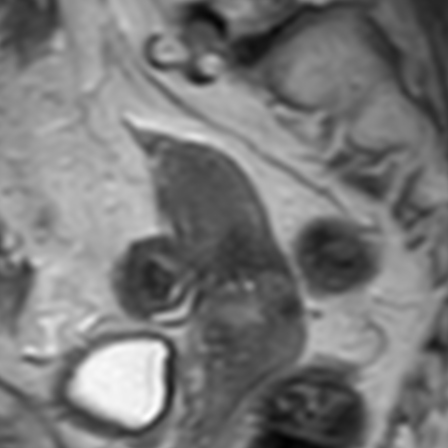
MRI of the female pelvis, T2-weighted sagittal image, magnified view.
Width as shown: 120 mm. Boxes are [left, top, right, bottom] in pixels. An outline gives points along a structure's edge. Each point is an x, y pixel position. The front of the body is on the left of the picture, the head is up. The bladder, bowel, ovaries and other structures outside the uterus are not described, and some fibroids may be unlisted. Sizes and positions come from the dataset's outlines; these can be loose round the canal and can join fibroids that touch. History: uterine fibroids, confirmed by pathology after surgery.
Level: through the myometrium beside the endometrial canal. A 6 x 5 mm intramural/subserosal leiomyoma is seen at (291, 305). It bulges the serosal contour.